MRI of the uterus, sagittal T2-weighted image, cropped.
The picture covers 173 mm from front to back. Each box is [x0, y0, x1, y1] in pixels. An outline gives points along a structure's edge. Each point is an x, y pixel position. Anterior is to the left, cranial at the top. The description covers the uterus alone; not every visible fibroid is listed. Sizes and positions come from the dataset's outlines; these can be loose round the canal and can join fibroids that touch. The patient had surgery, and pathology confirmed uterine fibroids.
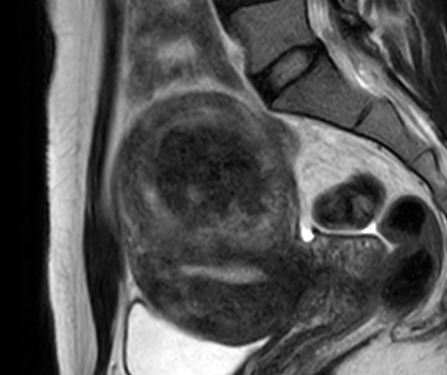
Findings: The plane lies through the endometrial canal. There is a 58 x 50 mm leiomyoma in the posterior body and fundus. It is heterogeneous on T2, with areas of lower and higher signal. Endometrial thickness is about 6 mm here.
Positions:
- Uterus with any fibroids: box [113, 91, 384, 337]
- Endometrial canal: box [181, 267, 266, 287]
- Leiomyoma: box [142, 112, 282, 233]
Impression: Uterine leiomyoma, 58 x 50 mm in this plane.